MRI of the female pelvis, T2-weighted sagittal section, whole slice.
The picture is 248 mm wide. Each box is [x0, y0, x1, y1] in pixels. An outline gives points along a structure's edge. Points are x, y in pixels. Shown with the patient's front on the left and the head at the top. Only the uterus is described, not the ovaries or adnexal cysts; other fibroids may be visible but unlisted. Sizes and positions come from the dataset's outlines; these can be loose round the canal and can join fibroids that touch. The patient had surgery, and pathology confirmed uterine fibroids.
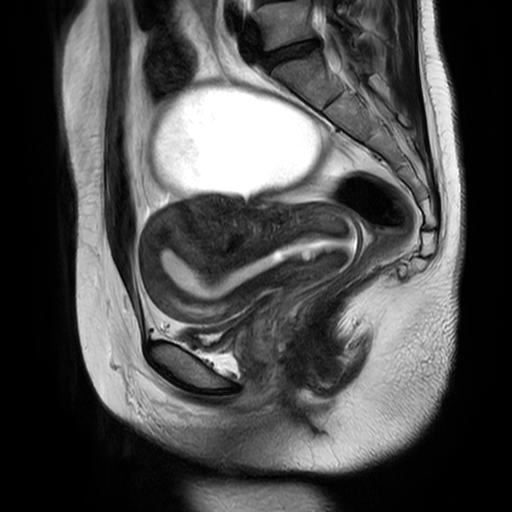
This image runs along the endocervical canal and up the endometrial canal. The uterus lies anteverted. The uterus is 104 x 62 mm on this image, leiomyomas included. This slice shows at least two leiomyomas. Leiomyoma 1: 39 x 33 mm, in the posterior uterine body. Leiomyoma 2: 12 x 7 mm, in the posterior fundus, T2 hypointense to the myometrium. There is a nabothian cyst of 6 mm.
[{"name": "whole uterus", "at": "outline 210,193 280,207 335,211 347,224 350,252 341,266 313,280 270,288 229,318 176,320 160,312 146,292 139,261 141,232 152,212"}, {"name": "endometrial and endocervical canal", "at": "outline 306,233 348,237 350,252 323,249 311,258 305,249 302,258 289,257 218,297 199,296 181,287 161,259 162,250 171,250 199,273 206,286 218,288 233,271"}, {"name": "leiomyoma 1", "at": "outline 204,209 237,213 247,218 253,229 248,241 224,256 212,260 224,263 228,270 227,277 218,287 206,285 202,281 198,269 207,260 187,239 183,228 183,221 187,214"}, {"name": "leiomyoma 2", "at": "box [155, 221, 169, 244]"}, {"name": "nabothian cyst", "at": "box [301, 250, 310, 260]"}]